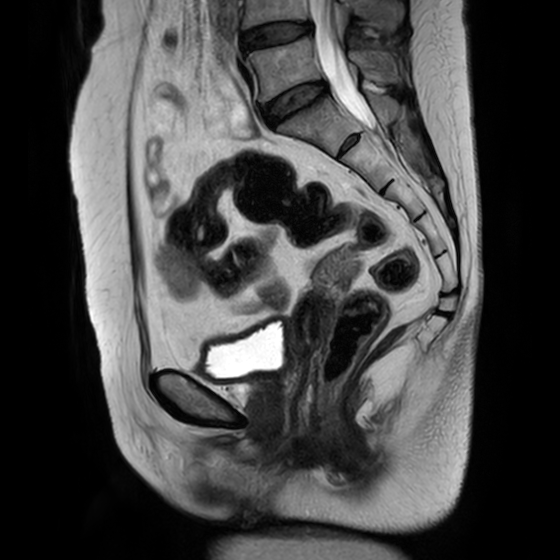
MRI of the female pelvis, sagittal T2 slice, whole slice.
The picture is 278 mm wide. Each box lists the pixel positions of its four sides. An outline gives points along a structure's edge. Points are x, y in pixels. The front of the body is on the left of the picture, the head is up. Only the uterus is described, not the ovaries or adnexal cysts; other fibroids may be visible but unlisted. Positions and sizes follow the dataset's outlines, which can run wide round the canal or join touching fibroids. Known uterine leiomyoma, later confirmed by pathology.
The plane lies through the cervix and its canal but beside the endometrium.
The uterus occupies outline (348, 241) (359, 245) (362, 268) (352, 287) (325, 311) (320, 343) (298, 355) (291, 345) (291, 322) (301, 298) (313, 287) (311, 273) (328, 251).
The endocervical canal is seen at outline (308, 315) (308, 335) (313, 344) (313, 348) (308, 344) (303, 328) (305, 318).